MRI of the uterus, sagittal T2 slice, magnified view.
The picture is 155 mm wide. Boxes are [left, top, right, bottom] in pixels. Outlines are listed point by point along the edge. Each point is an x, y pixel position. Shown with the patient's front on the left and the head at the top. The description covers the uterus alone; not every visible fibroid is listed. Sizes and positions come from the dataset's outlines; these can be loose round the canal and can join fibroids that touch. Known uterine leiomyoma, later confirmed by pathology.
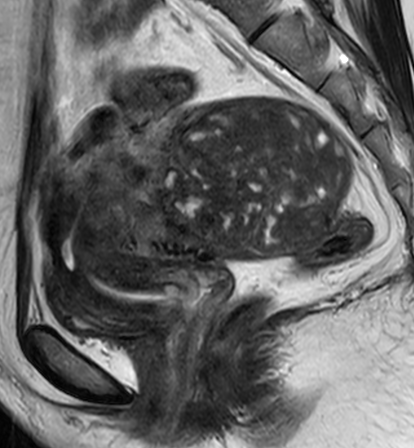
Level: through the endometrial and endocervical canals. There is a 71 x 60 mm subserosal fibroid. More than half of it projects beyond the myometrium. It has heterogeneous T2 signal.
The uterus lies at outline 222,100 291,102 331,127 349,157 349,184 336,217 299,247 275,252 219,244 197,234 193,260 199,286 181,322 167,330 87,322 43,279 36,202 48,153 78,132 132,110 194,106 199,114.
Endocervical canal: outline 88,275 94,277 98,282 106,284 114,290 119,290 120,291 155,291 164,294 175,294 175,295 162,300 154,300 153,301 128,300 127,299 114,297 97,288 92,283.
The endometrial canal lies at outline 80,210 75,230 71,235 71,242 70,243 70,251 73,257 73,268 71,269 65,261 62,253 62,243 70,235 70,230 73,228 75,217.
The fibroid lies at outline 222,100 296,104 314,111 345,146 349,184 340,210 299,247 261,252 219,244 173,217 166,197 168,150 202,111.